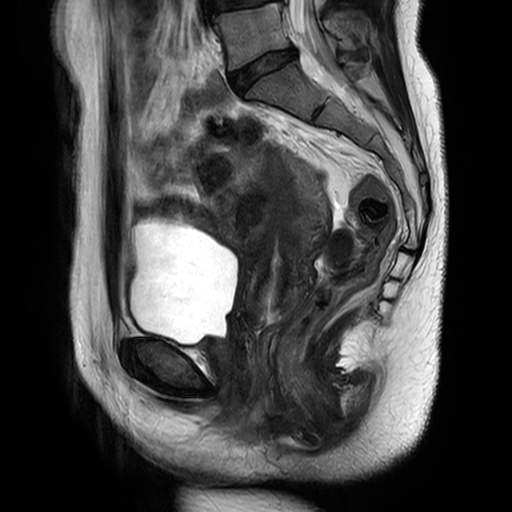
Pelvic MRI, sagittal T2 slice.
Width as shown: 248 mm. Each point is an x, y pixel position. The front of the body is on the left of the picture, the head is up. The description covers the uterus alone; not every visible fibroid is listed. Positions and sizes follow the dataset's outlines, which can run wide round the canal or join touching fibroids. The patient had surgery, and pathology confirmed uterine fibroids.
Findings: Level: along the endocervical canal and up the endometrial canal. This slice shows at least four myomas. Myoma 1: 21 x 18 mm, at the anterior fundus, T2 hypointense to the myometrium. Myoma 2: 21 x 15 mm, in the posterior body just above the isthmus, T2 hypointense to the myometrium. Myoma 3: 22 x 17 mm, intramural, in the anterior uterine body, T2 hypointense to the myometrium. Myoma 4: 7 x 6 mm, in the posterior body just below the fundus. This slice cuts myoma 1 off-center.
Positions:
- Myometrium: (296, 211)
- Endocervical canal: (269, 295)
- Myoma 1: (215, 171)
- Myoma 2: (339, 251)
- Myoma 3: (249, 215)
- Myoma 4: (321, 175)
Impression: Uterine myomas; the largest on this image measures 21 x 18 mm.